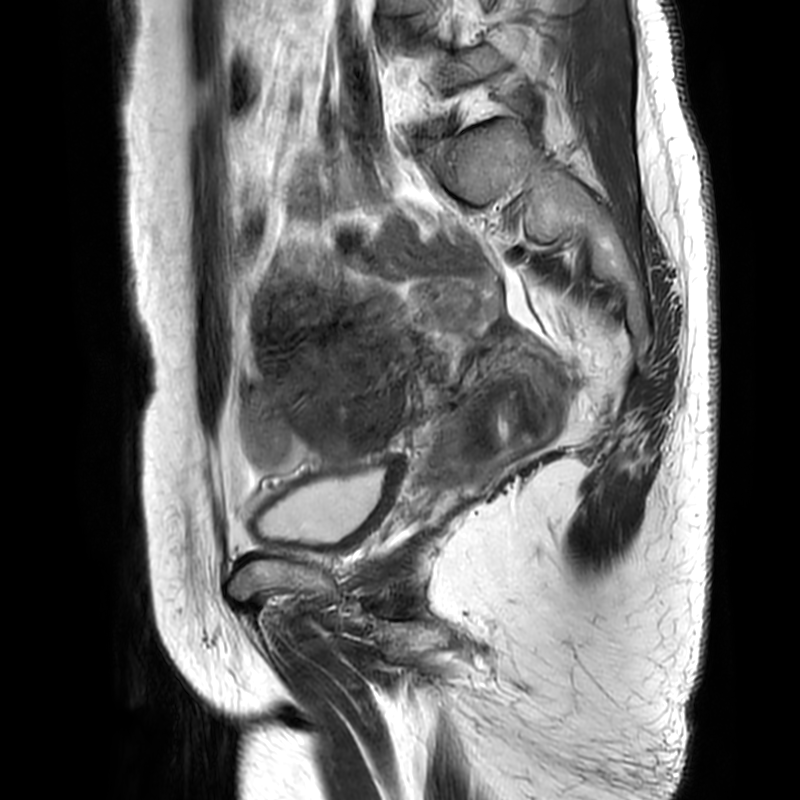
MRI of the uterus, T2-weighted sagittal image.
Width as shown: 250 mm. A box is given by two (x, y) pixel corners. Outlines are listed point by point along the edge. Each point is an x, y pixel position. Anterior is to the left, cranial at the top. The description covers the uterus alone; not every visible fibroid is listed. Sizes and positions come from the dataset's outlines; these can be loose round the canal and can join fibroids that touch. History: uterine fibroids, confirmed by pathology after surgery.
The plane lies through the endocervical canal, with the endometrium out of plane. A subserosal fibroid measures 64 x 41 mm. It is mostly exophytic. On T2 it is hypointense relative to the myometrium. There are nabothian cysts, up to 5 mm.
[{"name": "uterus (part 1)", "at": "outline (280, 274) (333, 294) (346, 282) (386, 292) (451, 356) (436, 410) (357, 454) (328, 455) (304, 444) (251, 339) (250, 311) (262, 281)"}, {"name": "uterus (part 2)", "at": "outline (510, 337) (529, 337) (558, 364) (560, 415) (532, 444) (492, 459) (452, 460) (443, 441) (449, 400) (472, 361)"}, {"name": "endocervical canal", "at": "box (493, 401)-(511, 448)"}, {"name": "fibroid", "at": "outline (280, 274) (345, 301) (392, 346) (405, 378) (405, 407) (380, 447) (328, 455) (293, 430) (251, 339) (250, 311) (262, 281)"}, {"name": "nabothian cyst 1", "at": "box (523, 434)-(534, 444)"}, {"name": "nabothian cyst 2", "at": "box (509, 392)-(516, 399)"}]